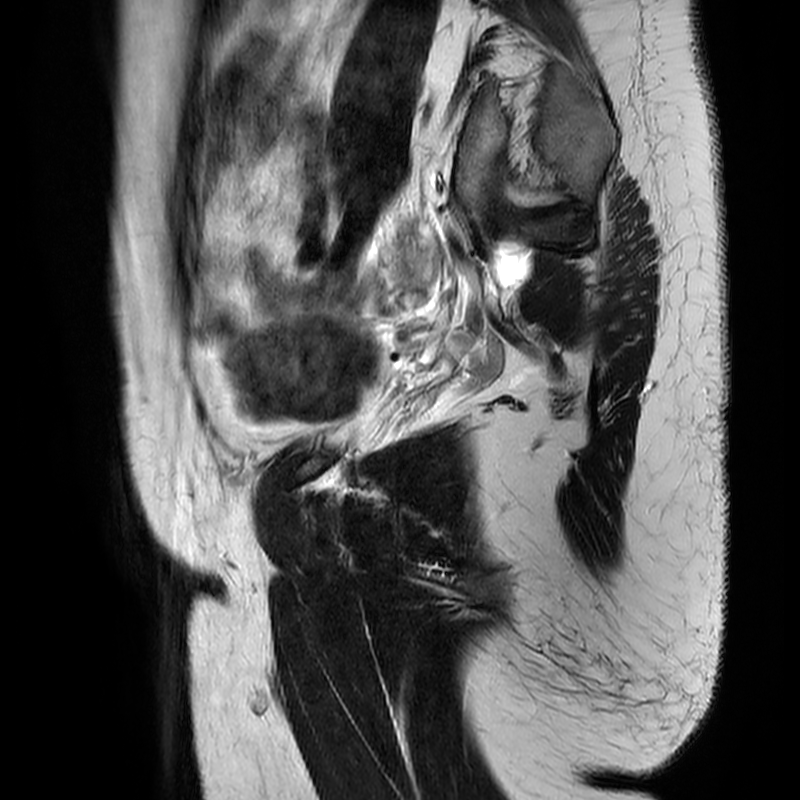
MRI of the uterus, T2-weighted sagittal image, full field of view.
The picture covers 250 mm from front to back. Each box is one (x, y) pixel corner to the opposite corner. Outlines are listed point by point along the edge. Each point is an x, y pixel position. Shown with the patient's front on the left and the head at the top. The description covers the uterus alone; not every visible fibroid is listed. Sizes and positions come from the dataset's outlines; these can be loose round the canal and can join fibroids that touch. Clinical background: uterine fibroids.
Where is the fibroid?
Box (222, 316) to (378, 424).
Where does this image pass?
This image runs through a fibroid, away from the endometrium.
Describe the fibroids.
There is a 4.9 x 3.5 cm fibroid.